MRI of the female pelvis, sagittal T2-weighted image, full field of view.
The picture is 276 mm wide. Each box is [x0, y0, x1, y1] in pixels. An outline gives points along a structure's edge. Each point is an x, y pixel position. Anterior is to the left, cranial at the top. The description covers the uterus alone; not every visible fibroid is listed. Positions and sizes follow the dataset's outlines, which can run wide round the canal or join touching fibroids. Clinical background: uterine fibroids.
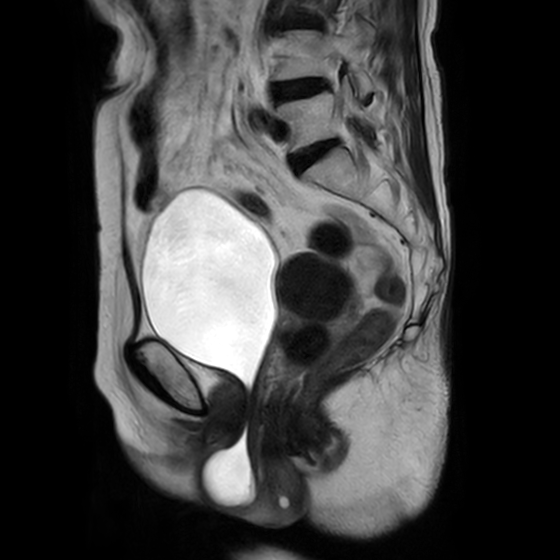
The plane lies through the myometrium beside the endometrial canal. At least two fibroids are seen. Fibroid 1: 37 x 33 mm, intramural/subserosal. Fibroid 2: 24 x 22 mm, intramural. Both are hypointense to the myometrium on T2. Fibroid 1 bulges the serosal contour.
The uterus occupies outline 300,251 321,252 334,261 357,288 364,310 360,321 317,369 287,385 269,384 263,381 262,371 277,319 275,274 284,259.
Fibroid 1: outline 302,254 340,268 352,281 350,295 330,320 291,310 281,296 285,265.
Fibroid 2 is seen at outline 307,325 323,326 328,333 329,347 317,359 305,366 289,357 281,339 286,333 294,335.